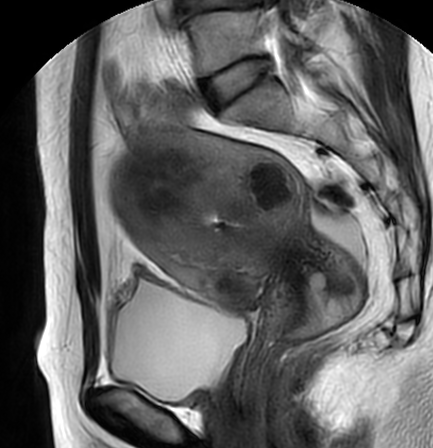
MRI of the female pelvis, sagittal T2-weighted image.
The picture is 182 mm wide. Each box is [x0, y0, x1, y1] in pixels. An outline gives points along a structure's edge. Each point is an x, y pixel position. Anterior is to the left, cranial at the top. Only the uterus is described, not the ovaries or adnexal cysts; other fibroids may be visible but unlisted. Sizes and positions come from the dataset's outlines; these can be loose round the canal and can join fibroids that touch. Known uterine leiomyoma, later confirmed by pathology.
Findings: The plane lies through the endometrial and endocervical canals. The uterus is anteverted. At least three fibroids are seen. Fibroid 1 at (161, 176): 33 x 31 mm, at the fundus, T2 hypointense to the myometrium. Fibroid 2 at (268, 182): 21 x 18 mm, intramural, in the posterior body, T2 hypointense to the myometrium. Fibroid 3 at (225, 285): 9 x 7 mm, intramural, in the anterior body just above the isthmus. Fibroid 1 is larger on neighboring slices. A 9 mm nabothian cyst is seen.
Impression: Multiple uterine fibroids, the largest 33 x 31 mm in this plane.